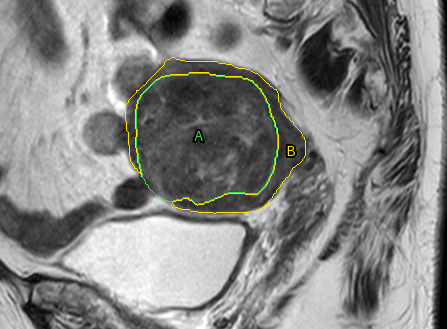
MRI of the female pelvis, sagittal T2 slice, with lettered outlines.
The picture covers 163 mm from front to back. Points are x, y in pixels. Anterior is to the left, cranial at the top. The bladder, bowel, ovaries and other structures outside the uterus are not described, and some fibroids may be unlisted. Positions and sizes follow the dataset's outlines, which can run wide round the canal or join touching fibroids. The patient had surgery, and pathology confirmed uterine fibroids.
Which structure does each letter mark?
A: fibroid
B: myometrium
This image runs through the lateral part of the uterus. There is a 5.6 x 5.4 cm fibroid. It is T2 isointense to the myometrium.